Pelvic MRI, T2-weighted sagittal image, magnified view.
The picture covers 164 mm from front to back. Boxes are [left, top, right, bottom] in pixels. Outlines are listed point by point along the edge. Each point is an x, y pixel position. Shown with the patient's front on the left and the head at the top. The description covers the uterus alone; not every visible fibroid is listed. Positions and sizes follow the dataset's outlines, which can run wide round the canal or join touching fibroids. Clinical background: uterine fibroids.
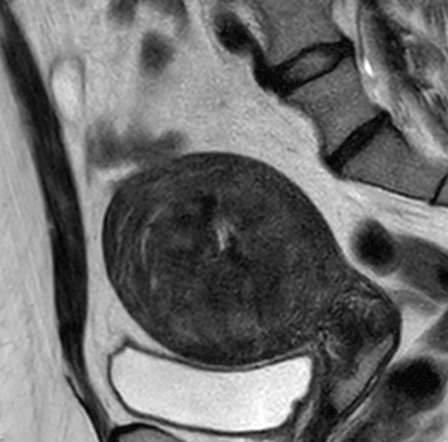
Findings: The slice passes through the endometrial canal. A 66 x 59 mm leiomyoma is seen. It is about isointense to the myometrium on T2.
Impression: Uterine leiomyoma, 66 x 59 mm in this plane.